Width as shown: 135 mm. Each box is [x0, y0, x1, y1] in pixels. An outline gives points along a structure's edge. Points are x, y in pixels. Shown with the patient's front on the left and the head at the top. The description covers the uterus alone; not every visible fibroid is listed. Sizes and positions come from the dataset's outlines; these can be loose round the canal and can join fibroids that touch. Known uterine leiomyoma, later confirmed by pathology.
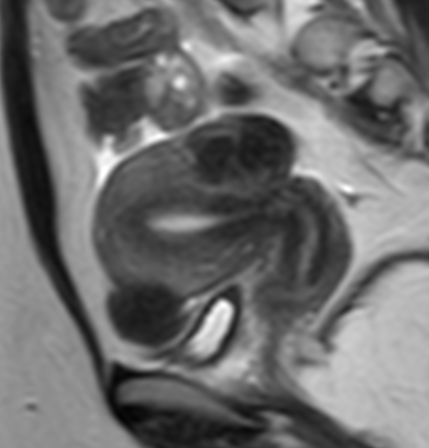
MRI of the pelvis, sagittal T2-weighted image, close-up.
This image runs through the endometrial and endocervical canals. Anteverted uterus. The uterus is 84 x 76 mm on this image, myomas included. At least two myomas are seen. Myoma 1: 35 x 24 mm, intramural/subserosal, low in the posterior body, near the isthmus. Myoma 2: 26 x 20 mm, subserosal, off the anterior fundus. Both are hypointense to the myometrium on T2. Endometrial thickness is about 6 mm here.
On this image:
- Whole uterus: box [94, 115, 345, 342]
- Endometrial and endocervical canal: outline 282,193 299,195 313,212 320,231 306,282 294,282 299,253 299,222 294,214 246,214 207,231 183,236 157,236 140,224 142,214 159,205 234,210 270,202
- Myoma 1: box [185, 115, 294, 189]
- Myoma 2: box [108, 283, 186, 342]